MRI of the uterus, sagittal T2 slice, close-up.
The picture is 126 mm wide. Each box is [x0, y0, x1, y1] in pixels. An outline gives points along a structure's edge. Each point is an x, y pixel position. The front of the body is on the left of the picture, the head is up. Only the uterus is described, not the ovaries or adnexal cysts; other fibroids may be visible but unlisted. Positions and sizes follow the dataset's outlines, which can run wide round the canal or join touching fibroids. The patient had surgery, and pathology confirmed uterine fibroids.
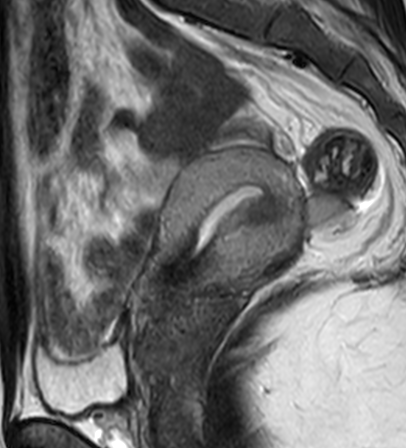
The plane lies through the endometrial canal.
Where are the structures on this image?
The uterus is seen at box [126, 148, 303, 367].
The endometrium lies at outline 245,186 259,187 262,193 246,195 240,198 234,207 228,209 221,215 214,234 192,257 198,242 198,231 206,215 231,192.